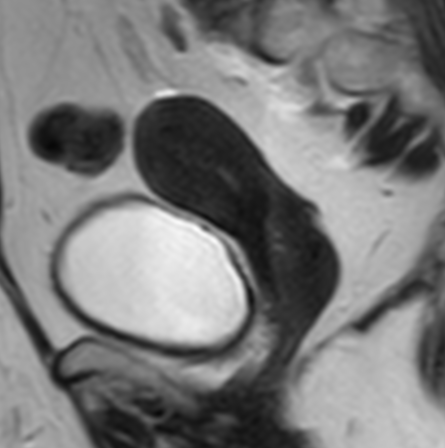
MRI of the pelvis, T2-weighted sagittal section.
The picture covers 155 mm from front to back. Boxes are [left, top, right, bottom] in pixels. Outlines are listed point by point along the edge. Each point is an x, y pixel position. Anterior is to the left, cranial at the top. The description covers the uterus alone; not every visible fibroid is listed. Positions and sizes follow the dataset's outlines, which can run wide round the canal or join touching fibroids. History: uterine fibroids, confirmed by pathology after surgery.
The plane lies through the endocervical canal and the edge of the endometrial canal. At least three fibroids are seen. Fibroid 1: 11 x 11 mm, intramural, T2 hypointense to the myometrium. Fibroid 2: 9 x 7 mm, intramural, at the fundus. Fibroid 3: 6 x 5 mm, intramural, at the posterior isthmus.
[{"name": "uterus with any fibroids", "at": "box [134, 97, 334, 306]"}, {"name": "endocervical canal", "at": "box [266, 216, 287, 293]"}, {"name": "endometrial canal", "at": "outline 219,169 223,169 232,174 238,187 238,191 236,191 234,187 225,178 223,178"}, {"name": "fibroid 1", "at": "box [242, 190, 269, 220]"}, {"name": "fibroid 2", "at": "box [160, 125, 183, 140]"}, {"name": "fibroid 3", "at": "box [307, 240, 321, 256]"}]